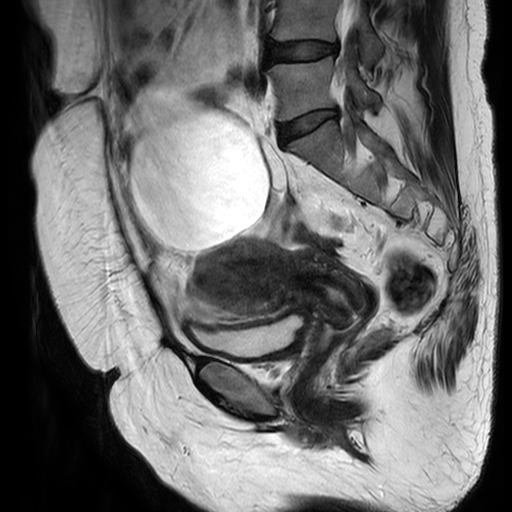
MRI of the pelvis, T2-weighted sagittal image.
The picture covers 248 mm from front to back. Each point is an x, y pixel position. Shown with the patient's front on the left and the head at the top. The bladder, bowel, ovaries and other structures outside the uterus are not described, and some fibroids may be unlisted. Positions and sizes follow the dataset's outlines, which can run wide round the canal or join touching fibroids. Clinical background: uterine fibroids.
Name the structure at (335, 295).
Endocervical canal.
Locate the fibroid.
(202, 278).
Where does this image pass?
The plane lies through the cervix and its canal but beside the endometrium.
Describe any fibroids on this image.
A 6 x 5 mm intramural fibroid is seen at (202, 278).